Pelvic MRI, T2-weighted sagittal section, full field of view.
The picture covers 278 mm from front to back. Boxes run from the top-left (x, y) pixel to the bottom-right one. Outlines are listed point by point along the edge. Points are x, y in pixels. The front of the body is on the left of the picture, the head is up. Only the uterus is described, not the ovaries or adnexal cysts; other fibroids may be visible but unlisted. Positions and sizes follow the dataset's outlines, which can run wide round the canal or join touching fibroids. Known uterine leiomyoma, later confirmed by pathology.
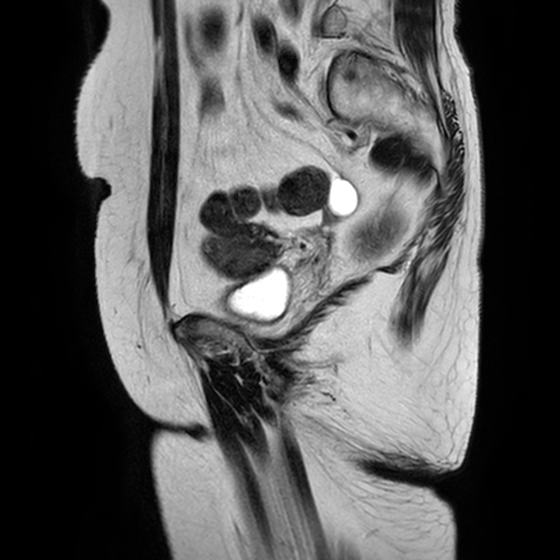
The slice passes through the lateral part of the uterus.
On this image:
- Uterus: box (202, 223) to (281, 277)